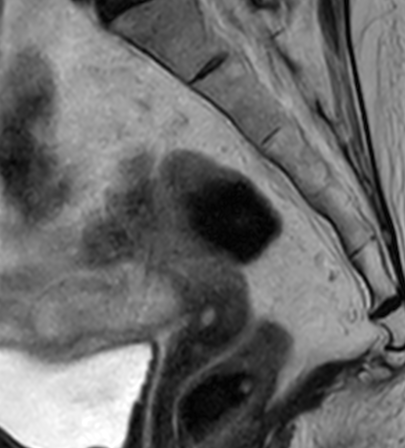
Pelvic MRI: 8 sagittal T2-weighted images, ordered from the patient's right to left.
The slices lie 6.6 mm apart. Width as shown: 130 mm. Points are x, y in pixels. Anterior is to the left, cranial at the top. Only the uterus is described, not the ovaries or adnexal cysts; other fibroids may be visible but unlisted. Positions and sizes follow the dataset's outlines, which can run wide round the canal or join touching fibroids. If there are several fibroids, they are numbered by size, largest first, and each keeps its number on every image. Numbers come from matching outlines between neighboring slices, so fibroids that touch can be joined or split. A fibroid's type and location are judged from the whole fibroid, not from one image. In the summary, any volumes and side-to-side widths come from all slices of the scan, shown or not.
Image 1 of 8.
This image runs through the endocervical canal, with the endometrium out of plane.
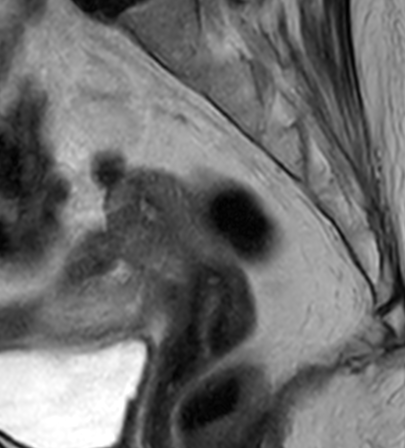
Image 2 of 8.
The plane lies through the endocervical canal and the edge of the endometrial canal. At least one fibroid is seen. Fibroid 2 at (109, 168): 13 x 12 mm, subserosal, off the fundus.
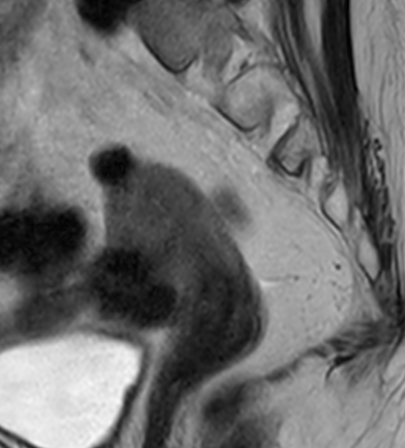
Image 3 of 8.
Level: through the myometrium, with the endometrium out of plane. This slice shows at least two fibroids. Fibroid 1 at (128, 292): 30 x 22 mm, in the anterior body and isthmus. Fibroid 2 at (109, 165): 15 x 13 mm, subserosal, off the fundus. Both are T2 hypointense to the myometrium.
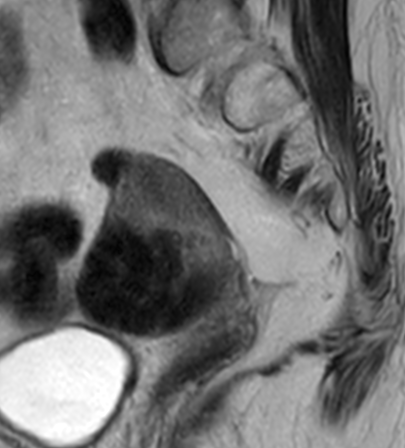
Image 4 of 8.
This image runs through the myometrium, with the endometrium out of plane. This slice shows at least two fibroids. Fibroid 1 at (140, 285): 45 x 40 mm, in the anterior body and isthmus. Fibroid 2 at (109, 167): 13 x 13 mm, subserosal, off the fundus. Both are T2 hypointense to the myometrium.
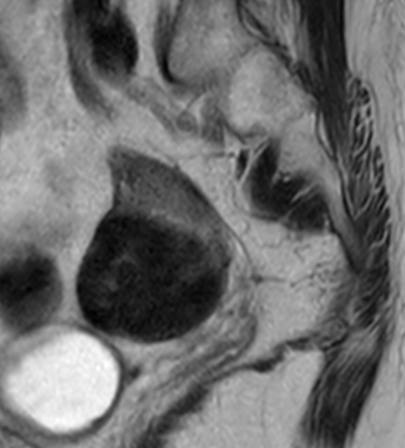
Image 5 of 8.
The slice passes through the edge of the endometrial canal. At least one fibroid is seen. Fibroid 1 at (142, 279): 51 x 45 mm, in the anterior body and isthmus, T2 hypointense to the myometrium.
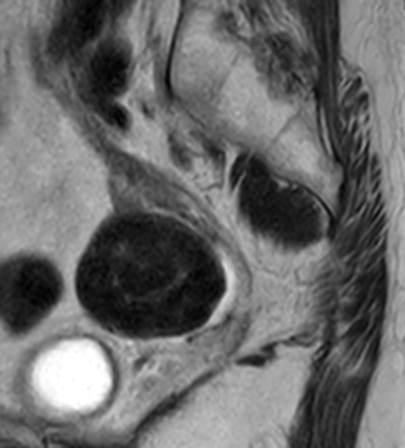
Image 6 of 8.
Level: through the edge of the endometrial canal. One fibroid is recorded on this image. Fibroid 1 at (145, 277): 48 x 42 mm, in the anterior body and isthmus, T2 hypointense to the myometrium.
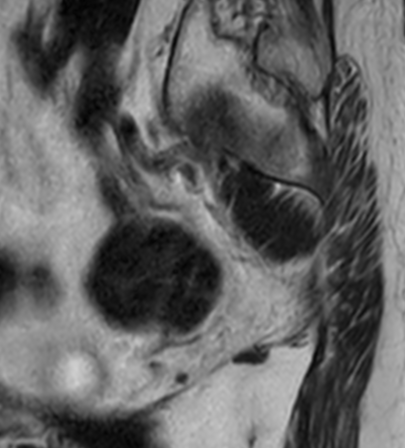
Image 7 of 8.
Level: through fibroid tissue at the edge of the uterus. One fibroid is recorded on this image. Fibroid 1 at (152, 274): 44 x 41 mm, in the anterior body and isthmus, T2 hypointense to the myometrium.
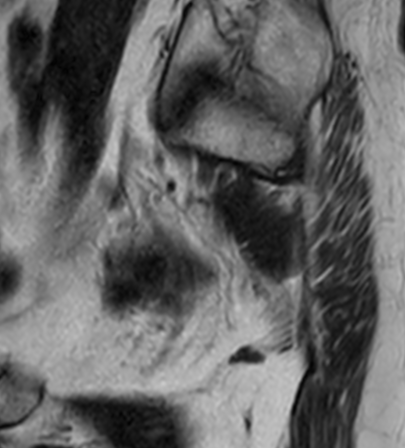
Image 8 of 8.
The plane lies through a fibroid, away from the endometrium. At least one fibroid is seen. Fibroid 1 at (142, 277): 37 x 28 mm, in the anterior body and isthmus.
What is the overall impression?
There are at least two fibroids. Fibroid 1, the largest (image 5): 51 x 45 x 40 mm, in the anterior body and isthmus, T2 hypointense to the myometrium. Fibroid 2 (image 3): 15 x 13 mm, subserosal, off the fundus, T2 hypointense to the myometrium. The fibroids together take up about 48 mL.